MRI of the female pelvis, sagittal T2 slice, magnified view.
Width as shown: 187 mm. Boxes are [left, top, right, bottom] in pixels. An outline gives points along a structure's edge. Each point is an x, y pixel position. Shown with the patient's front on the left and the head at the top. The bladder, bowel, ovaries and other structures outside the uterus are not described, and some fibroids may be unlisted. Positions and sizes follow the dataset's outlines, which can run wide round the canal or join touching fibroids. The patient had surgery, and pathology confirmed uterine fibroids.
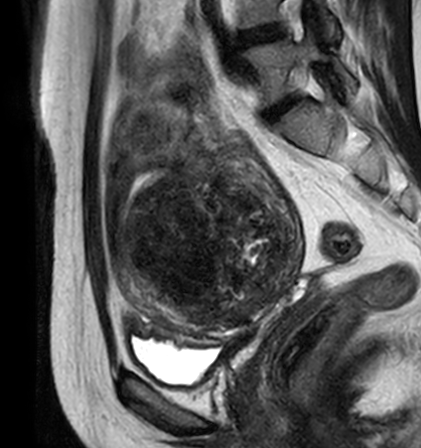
Findings: Level: through the lateral part of the uterus, away from the endometrium. At least three leiomyomas are seen. Leiomyoma 1: 79 x 76 mm, intramural/subserosal, heterogeneous T2 signal. Leiomyoma 2: 29 x 20 mm, T2 isointense to the myometrium. Leiomyoma 3: 16 x 13 mm, intramural, T2 hypointense to the myometrium. Leiomyoma 1 bulges the serosal contour.
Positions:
- Uterus: box [105, 69, 301, 332]
- Leiomyoma 1: box [125, 160, 297, 326]
- Leiomyoma 2: box [116, 105, 178, 154]
- Leiomyoma 3: box [170, 80, 205, 106]
Impression: Multiple uterine leiomyomas, the largest 79 x 76 mm in this plane.